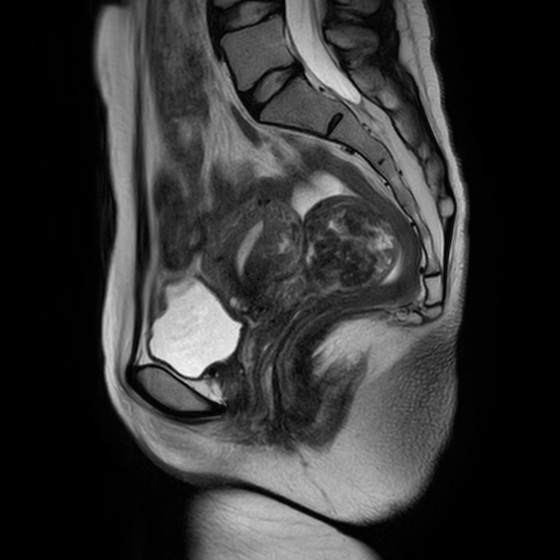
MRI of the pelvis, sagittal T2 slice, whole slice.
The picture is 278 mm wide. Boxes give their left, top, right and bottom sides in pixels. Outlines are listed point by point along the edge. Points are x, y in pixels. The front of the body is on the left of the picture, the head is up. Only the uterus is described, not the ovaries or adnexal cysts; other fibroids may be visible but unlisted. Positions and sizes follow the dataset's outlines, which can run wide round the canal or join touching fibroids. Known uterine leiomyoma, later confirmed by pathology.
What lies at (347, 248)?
Myoma.
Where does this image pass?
Level: through the body of the uterus and its endometrium.
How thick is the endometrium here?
The endometrium is about 5 mm thick on this image.
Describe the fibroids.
A subserosal myoma off the posterior body and fundus measures 51 x 47 mm. It is mostly exophytic. It is heterogeneous on T2, with areas of lower and higher signal.
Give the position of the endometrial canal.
Outline (262, 218) (263, 231) (260, 237) (255, 241) (253, 248) (247, 256) (241, 275) (237, 275) (236, 259) (240, 244) (245, 234).